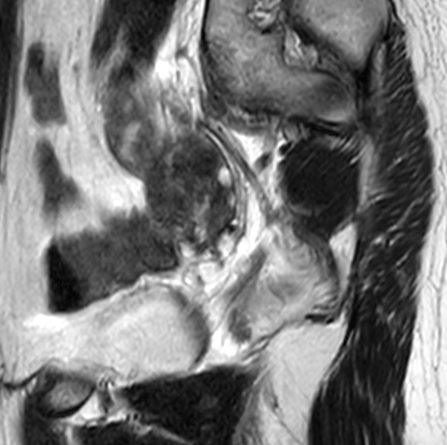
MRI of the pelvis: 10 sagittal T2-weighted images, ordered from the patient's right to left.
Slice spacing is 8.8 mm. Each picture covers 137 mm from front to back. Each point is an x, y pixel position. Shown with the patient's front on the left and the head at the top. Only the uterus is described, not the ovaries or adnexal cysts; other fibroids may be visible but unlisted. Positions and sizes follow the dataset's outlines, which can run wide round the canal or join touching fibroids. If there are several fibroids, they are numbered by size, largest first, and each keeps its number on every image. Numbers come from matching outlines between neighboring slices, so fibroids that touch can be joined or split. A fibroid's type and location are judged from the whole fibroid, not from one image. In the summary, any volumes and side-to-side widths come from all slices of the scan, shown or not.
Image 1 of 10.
The plane lies through the right lateral part of the uterus. Points: myometrium (191, 193).
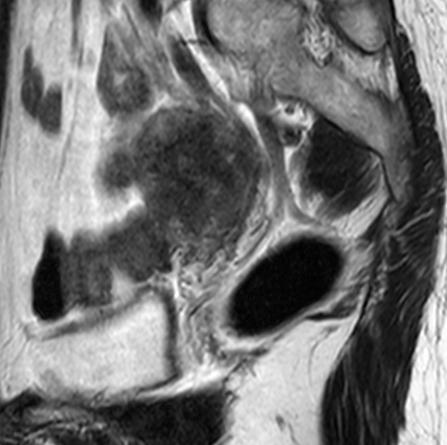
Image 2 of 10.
The plane lies through the right lateral part of the uterus. Points: myometrium (199, 172).
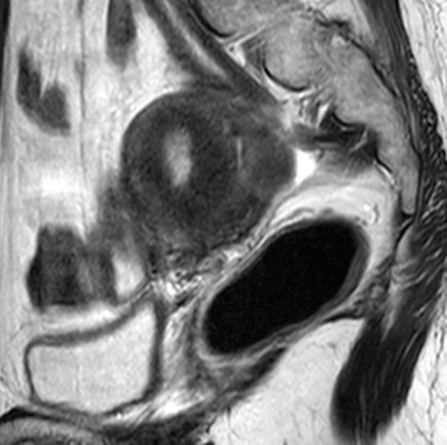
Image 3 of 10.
The plane lies through the body of the uterus and its endometrium. One fibroid is recorded on this image. Fibroid 1: 1.9 x 1.9 cm, intramural/subserosal, in the posterior uterine body. Points: myometrium (172, 227), endometrium (177, 142), fibroid 1 (268, 163).
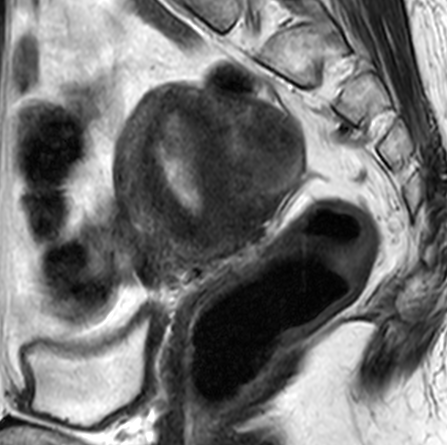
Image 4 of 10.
This image runs through the body of the uterus and its endometrium. One fibroid is recorded on this image. Fibroid 1: 2.8 x 2.4 cm, intramural/subserosal, in the posterior body. Points: myometrium (177, 246), endometrial canal (178, 150), fibroid 1 (268, 155).
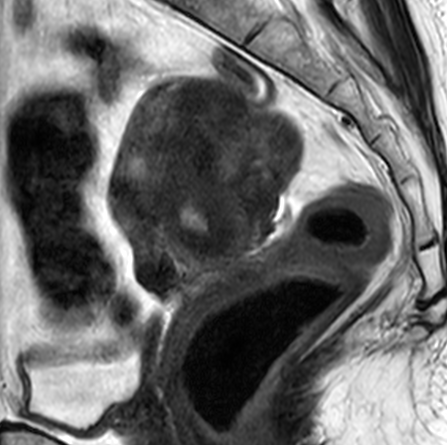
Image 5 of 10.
The plane lies through the endometrial canal. Six fibroids are recorded on this image. Fibroid 1: 8 x 6 mm, in the posterior uterine body. Fibroid 2: 2.4 x 1.8 cm, intramural/subserosal, at the posterior fundus, T2 hypointense to the myometrium. Fibroid 3: 1.8 x 1.8 cm, intramural/subserosal, low in the posterior body, near the isthmus. Fibroid 5: 1.5 x 1.4 cm, intramural/subserosal, at the anterior isthmus. Fibroid 7: 10 x 8 mm, intramural, in the posterior uterine body, T2 hypointense to the myometrium. Fibroid 8: 8 x 7 mm, intramural/subserosal, in the anterior uterine body. Points: myometrium (156, 153), endometrial canal (193, 216), fibroid 1 (282, 141), fibroid 2 (204, 104), fibroid 3 (259, 188), fibroid 5 (159, 276), fibroid 7 (207, 155), fibroid 8 (123, 189).
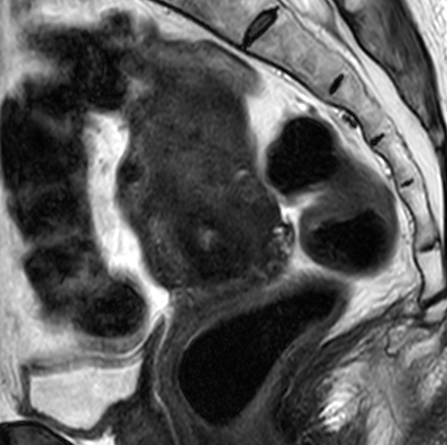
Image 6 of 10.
This image runs through the canal at the isthmus. This slice shows at least three fibroids. Fibroid 2: 3.0 x 1.2 cm, intramural/subserosal, at the posterior fundus. Fibroid 4: 9 x 8 mm, in the anterior uterine body. Fibroid 6: 1.1 x 0.9 cm, intramural/subserosal, in the posterior isthmus, T2 hypointense to the myometrium. Points: myometrium (197, 163), canal at the isthmus (208, 238), fibroid 2 (204, 92), fibroid 4 (130, 169), fibroid 6 (263, 210).
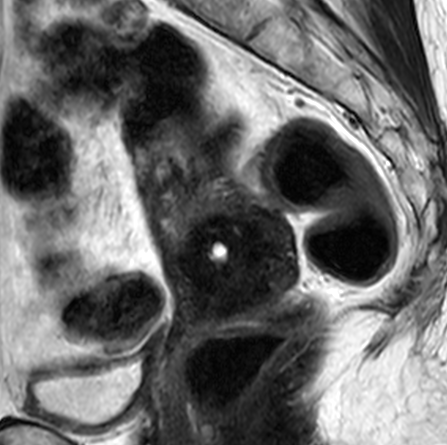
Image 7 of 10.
Level: through the canal at the isthmus. Points: myometrium (183, 175), canal at the isthmus (218, 252).
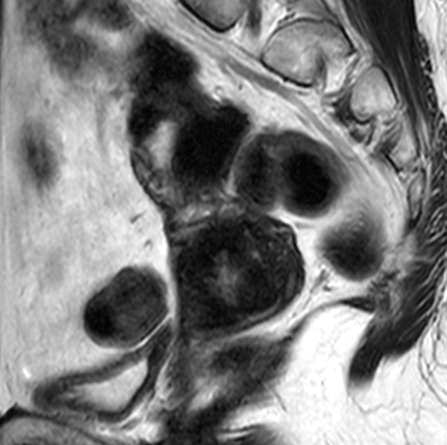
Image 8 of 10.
Level: through the cervix, with little or none of the uterine body in plane. Points: cervical stroma (263, 248), endocervical canal (224, 286).
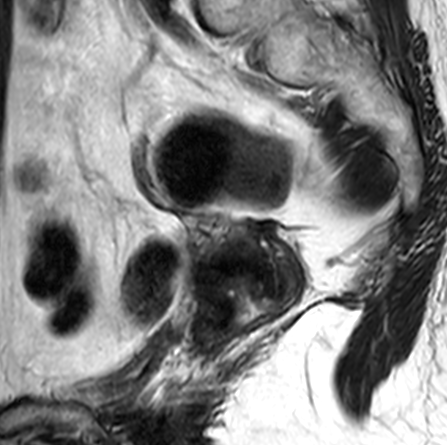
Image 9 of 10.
The slice passes through the cervix. Points: cervical stroma (270, 268), endocervical canal (246, 309).
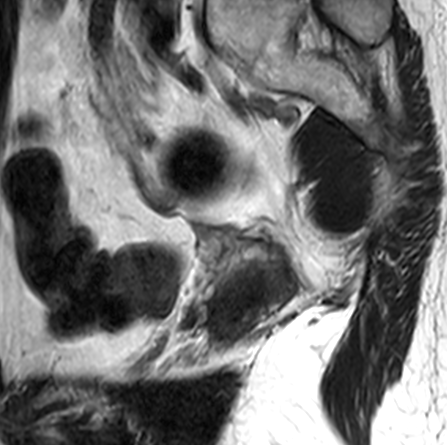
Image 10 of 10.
Level: through the cervix. Points: cervical stroma (249, 292).
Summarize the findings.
At least ten fibroids are recorded. Fibroid 1, the largest (image 4): 2.8 x 2.4 x 2.6 cm, intramural/subserosal, in the posterior body. Fibroid 2 (image 5): 2.4 x 1.8 x 1.8 cm, intramural/subserosal, at the posterior fundus, T2 hypointense to the myometrium. Fibroid 3 (image 5): 1.8 x 1.8 cm, intramural/subserosal, in the posterior body just above the isthmus. The fibroids together take up about 19 mL.